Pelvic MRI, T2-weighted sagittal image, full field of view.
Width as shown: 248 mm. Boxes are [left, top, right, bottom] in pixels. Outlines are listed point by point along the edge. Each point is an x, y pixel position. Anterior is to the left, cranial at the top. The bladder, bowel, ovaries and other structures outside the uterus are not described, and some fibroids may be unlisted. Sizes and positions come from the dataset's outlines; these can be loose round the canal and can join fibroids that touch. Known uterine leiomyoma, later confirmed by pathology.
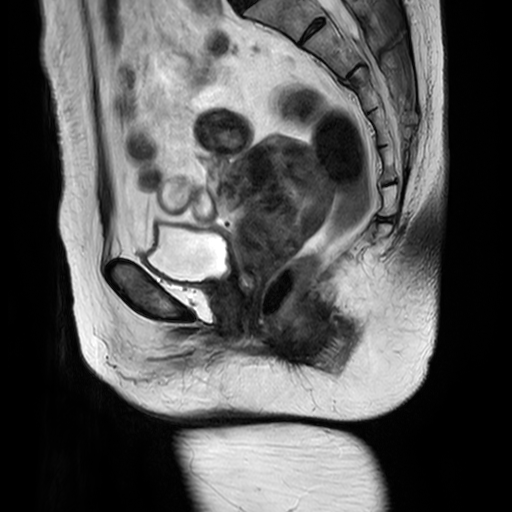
The slice passes through the lateral part of the uterus. A 57 x 49 mm myoma is seen. It has heterogeneous T2 signal.
The whole uterus is seen at box [217, 134, 334, 270].
The myoma lies at box [217, 134, 334, 236].